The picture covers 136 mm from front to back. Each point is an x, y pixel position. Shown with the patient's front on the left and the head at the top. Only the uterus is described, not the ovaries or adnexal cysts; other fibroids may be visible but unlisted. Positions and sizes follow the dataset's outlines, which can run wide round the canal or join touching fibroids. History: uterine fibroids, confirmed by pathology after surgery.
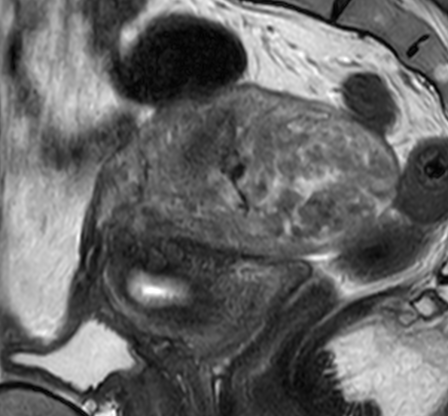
Pelvic MRI, sagittal T2-weighted image, close-up.
This image runs through the endocervical canal, with the endometrium out of plane. There is a 5.5 x 3.9 cm leiomyoma. It is larger on neighboring slices.